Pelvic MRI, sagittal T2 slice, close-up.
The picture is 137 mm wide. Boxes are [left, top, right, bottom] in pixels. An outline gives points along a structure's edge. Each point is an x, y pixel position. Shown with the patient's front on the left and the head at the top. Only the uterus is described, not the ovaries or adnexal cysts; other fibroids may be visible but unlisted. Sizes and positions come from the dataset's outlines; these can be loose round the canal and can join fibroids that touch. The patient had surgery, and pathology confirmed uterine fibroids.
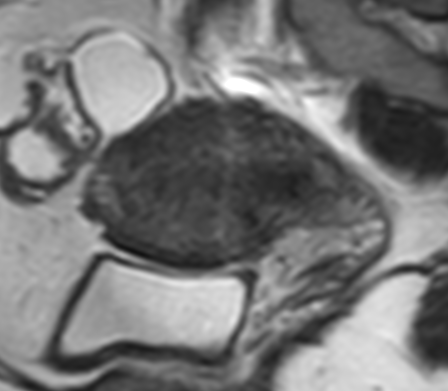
The plane lies through the lateral part of the uterus.
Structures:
- Whole uterus: outline 190,99 252,99 281,114 336,148 345,181 380,213 304,222 225,264 181,264 97,232 80,203 97,153 131,126